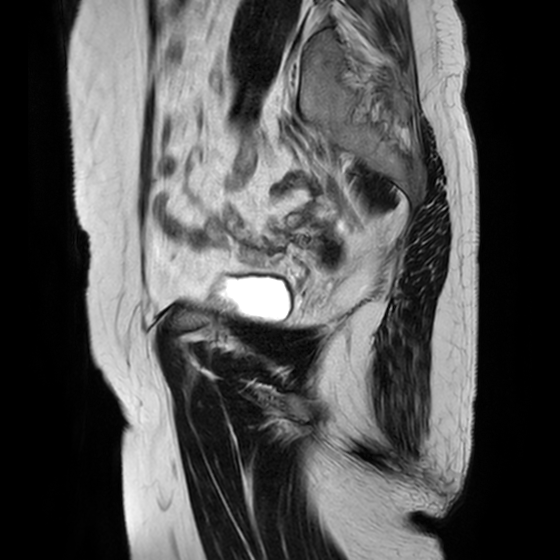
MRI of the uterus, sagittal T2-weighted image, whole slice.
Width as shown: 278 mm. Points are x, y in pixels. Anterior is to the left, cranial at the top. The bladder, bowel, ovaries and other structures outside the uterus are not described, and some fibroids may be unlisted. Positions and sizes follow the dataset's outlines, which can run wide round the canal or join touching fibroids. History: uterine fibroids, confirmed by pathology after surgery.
The slice passes through a fibroid, away from the endometrium. A leiomyoma measures 14 x 11 mm. On T2 it is hypointense relative to the myometrium.
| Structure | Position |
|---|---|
| leiomyoma | (330, 252) |